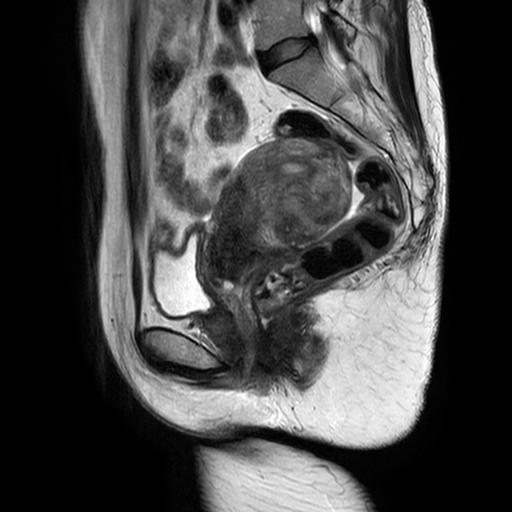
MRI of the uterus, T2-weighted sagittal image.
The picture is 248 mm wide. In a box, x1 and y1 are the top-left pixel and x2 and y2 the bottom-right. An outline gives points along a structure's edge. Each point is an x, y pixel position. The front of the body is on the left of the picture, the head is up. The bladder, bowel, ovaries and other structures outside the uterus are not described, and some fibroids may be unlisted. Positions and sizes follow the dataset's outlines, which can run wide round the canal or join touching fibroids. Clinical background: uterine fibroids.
This image runs through the endometrial canal. Two fibroids are recorded on this image. Fibroid 1: 17 x 16 mm, intramural, at the posterior fundus, T2 isointense to the myometrium. Fibroid 2: 16 x 14 mm, in the posterior body just above the isthmus, T2 hypointense to the myometrium.
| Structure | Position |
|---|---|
| uterus | box x1=201 y1=137 x2=351 y2=283 |
| endometrial canal | box x1=280 y1=162 x2=307 y2=173 |
| fibroid 1 | box x1=304 y1=192 x2=336 y2=222 |
| fibroid 2 | box x1=275 y1=214 x2=304 y2=243 |